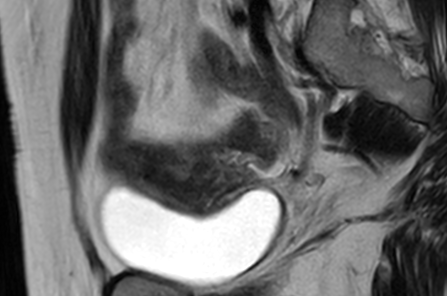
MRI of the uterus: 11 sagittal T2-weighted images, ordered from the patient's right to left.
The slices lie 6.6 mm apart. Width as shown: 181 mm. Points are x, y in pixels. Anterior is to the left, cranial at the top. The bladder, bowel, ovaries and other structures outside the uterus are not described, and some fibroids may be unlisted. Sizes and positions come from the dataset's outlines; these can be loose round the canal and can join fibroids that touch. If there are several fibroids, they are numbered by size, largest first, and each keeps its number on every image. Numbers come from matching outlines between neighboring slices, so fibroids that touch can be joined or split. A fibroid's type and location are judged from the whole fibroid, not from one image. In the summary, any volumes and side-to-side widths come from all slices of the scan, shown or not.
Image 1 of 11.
This image runs through the right lateral part of the uterus. Points: myometrium (199, 178).
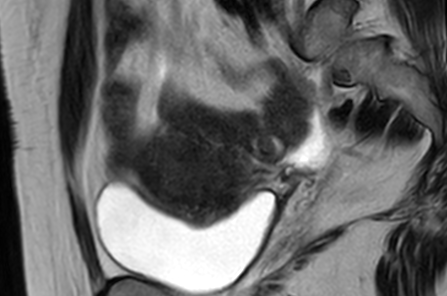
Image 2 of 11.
This image runs through the right lateral part of the uterus. Points: myometrium (184, 172).
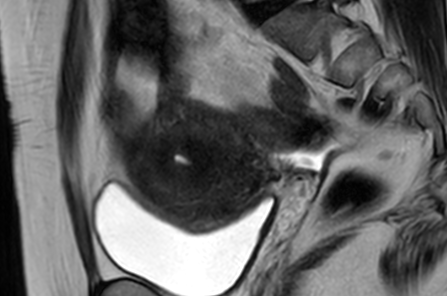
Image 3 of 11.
The slice passes through the edge of the endometrial canal. Points: myometrium (229, 172), endometrial canal (179, 158).
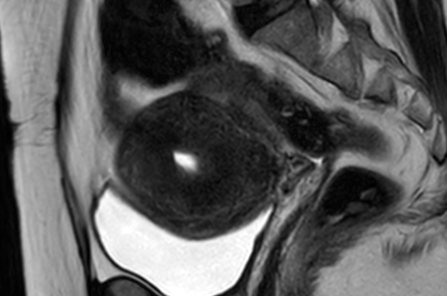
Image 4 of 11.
This image runs through the body of the uterus and its endometrium. Points: myometrium (241, 164), endometrial canal (189, 163).
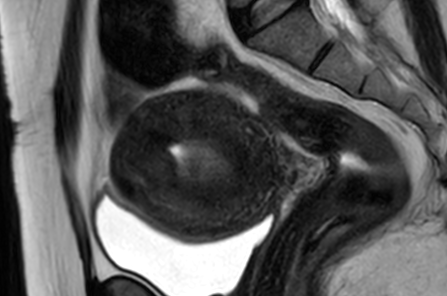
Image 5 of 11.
The slice passes through the endometrial canal. Points: myometrium (264, 172), endometrial canal (194, 160).
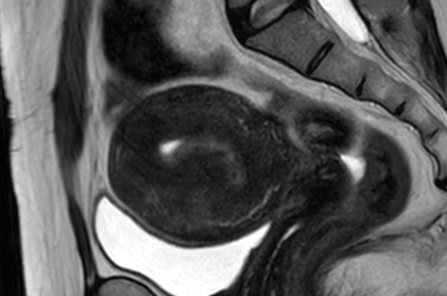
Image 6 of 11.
Level: through the body of the uterus and its endometrium. There is a 3.8 x 3.4 cm submucosal fibroid. Points: myometrium (281, 180), endometrial canal (167, 149), fibroid (196, 184).
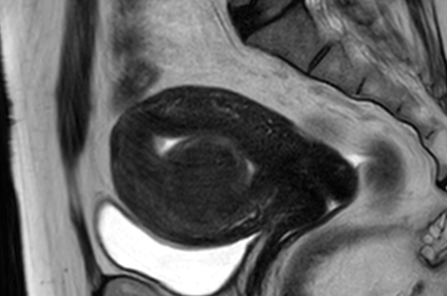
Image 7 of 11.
The plane lies through the endometrial and endocervical canals. A 4.0 x 3.9 cm submucosal fibroid is seen. It is T2 isointense to the myometrium. Points: myometrium (293, 174), endometrial canal (part 1) (162, 142), endometrial canal (part 2) (252, 167), endocervical canal (331, 201), fibroid (205, 178).
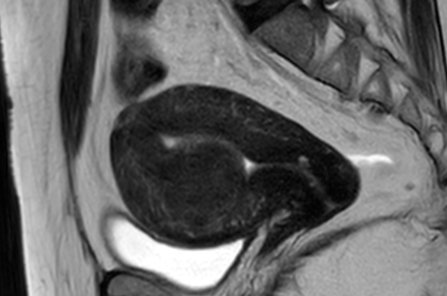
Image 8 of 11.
Level: along the endocervical canal and up the endometrial canal. A submucosal fibroid measures 3.9 x 3.6 cm. It is T2 isointense to the myometrium. There is a nabothian cyst of 6 mm. Points: myometrium (268, 137), endometrial canal (249, 168), fibroid (201, 183), nabothian cyst (303, 161).
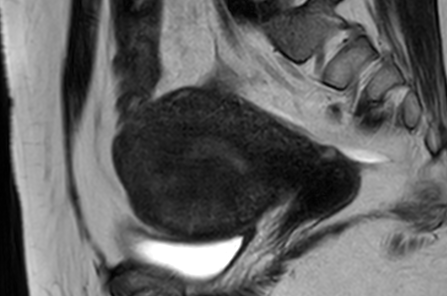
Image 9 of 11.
The plane lies through the body of the uterus and its endometrium. A submucosal fibroid measures 3.2 x 2.4 cm. It is about isointense to the myometrium on T2. Points: myometrium (147, 151), endometrial canal (211, 147), fibroid (212, 187).
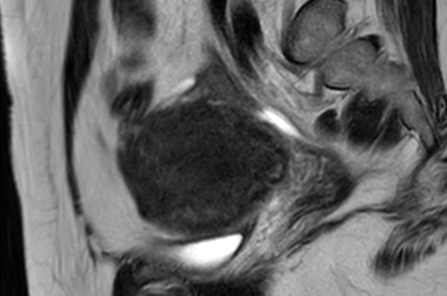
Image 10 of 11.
The plane lies through the left lateral part of the uterus. Points: myometrium (199, 167).
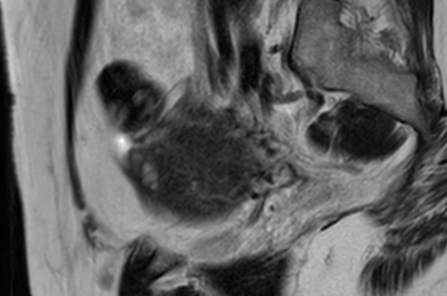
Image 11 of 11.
Level: through the left lateral part of the uterus, away from the endometrium. Points: myometrium (195, 176).
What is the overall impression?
Anteverted uterus. Uterine size with any fibroids: about 10.2 x 6.6 x 7.3 cm, 210 mL. A single fibroid is recorded. The fibroid (image 7): 4.0 x 3.9 x 2.6 cm, submucosal, T2 isointense to the myometrium. One nabothian cyst of 6 mm.